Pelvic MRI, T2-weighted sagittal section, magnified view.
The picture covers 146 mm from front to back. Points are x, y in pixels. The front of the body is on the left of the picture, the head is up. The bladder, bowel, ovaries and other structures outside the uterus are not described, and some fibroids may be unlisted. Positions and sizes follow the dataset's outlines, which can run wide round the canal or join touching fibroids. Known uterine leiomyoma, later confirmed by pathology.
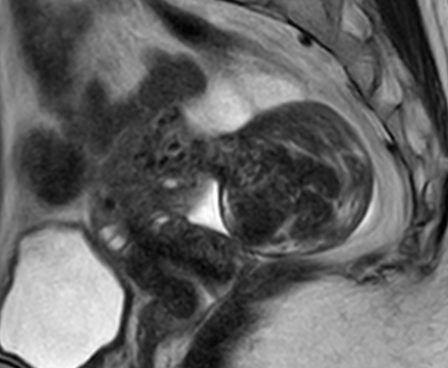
The slice passes through the cervix and its canal but beside the endometrium. A subserosal myoma measures 57 x 54 mm. It is heterogeneous on T2, with areas of lower and higher signal.
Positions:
- Myometrium: (154, 172)
- Endocervical canal: (195, 278)
- Myoma: (296, 179)